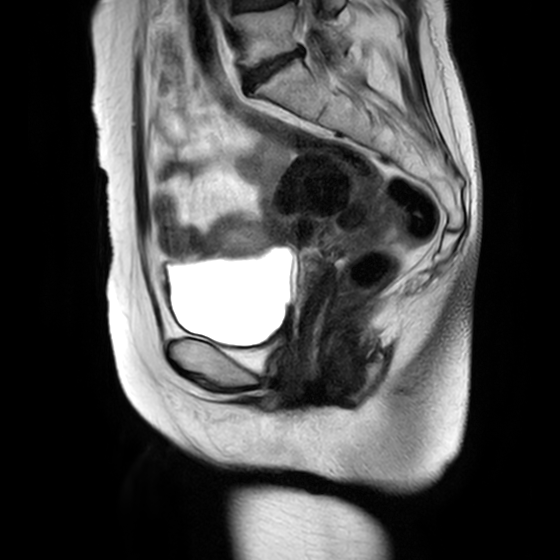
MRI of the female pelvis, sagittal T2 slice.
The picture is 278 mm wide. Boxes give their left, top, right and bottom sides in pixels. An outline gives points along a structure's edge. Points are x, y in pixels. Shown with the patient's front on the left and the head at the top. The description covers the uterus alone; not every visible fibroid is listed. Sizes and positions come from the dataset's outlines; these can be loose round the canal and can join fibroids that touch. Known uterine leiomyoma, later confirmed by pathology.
Findings: Level: through the lateral part of the uterus, away from the endometrium. This slice shows at least two leiomyomas. Leiomyoma 1 at (314, 184): 47 x 39 mm. Leiomyoma 2 at (301, 229): 13 x 11 mm, intramural/subserosal. Both are hypointense to the myometrium on T2.
Impression: Multiple uterine leiomyomas, the largest 47 x 39 mm in this plane.